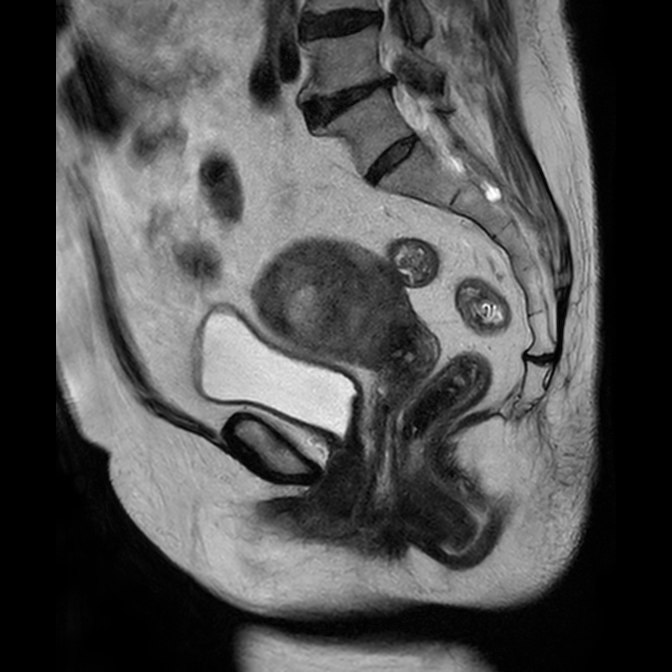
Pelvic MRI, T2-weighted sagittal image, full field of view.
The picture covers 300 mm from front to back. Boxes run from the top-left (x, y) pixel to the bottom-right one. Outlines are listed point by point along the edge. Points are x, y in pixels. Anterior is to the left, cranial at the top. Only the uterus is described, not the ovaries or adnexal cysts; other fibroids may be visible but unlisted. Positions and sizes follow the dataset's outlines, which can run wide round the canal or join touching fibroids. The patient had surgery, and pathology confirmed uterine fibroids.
The plane lies through the myometrium, with the endometrium out of plane. A 50 x 45 mm leiomyoma is seen. This slice cuts it off-center. It is T2 isointense to the myometrium. At least two nabothian cysts are seen, the largest 5 mm.
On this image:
- Uterus with any fibroids: outline 322,236 365,249 399,272 408,303 434,344 432,360 416,378 389,384 371,369 322,357 275,335 256,316 252,284 258,271 285,242
- Leiomyoma: outline 310,248 335,252 358,268 365,283 368,322 347,349 332,351 310,342 267,311 265,300 273,292 278,268 288,256
- Nabothian cyst 1: box (405, 352) to (414, 360)
- Nabothian cyst 2: box (391, 351) to (400, 356)